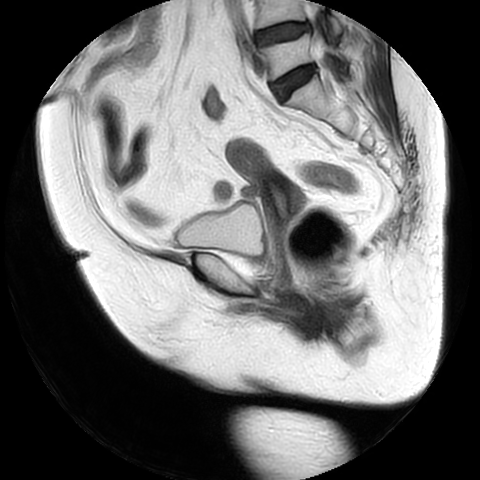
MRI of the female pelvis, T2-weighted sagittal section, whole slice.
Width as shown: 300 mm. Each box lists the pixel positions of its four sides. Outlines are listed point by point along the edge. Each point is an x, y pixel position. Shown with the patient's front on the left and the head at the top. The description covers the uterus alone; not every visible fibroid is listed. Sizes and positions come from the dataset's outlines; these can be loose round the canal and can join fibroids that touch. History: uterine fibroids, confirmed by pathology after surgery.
The slice passes through the endocervical canal and the edge of the endometrial canal.
The uterus with any fibroids lies at outline (235, 139) (250, 140) (264, 149) (275, 167) (297, 189) (295, 208) (277, 225) (270, 220) (265, 203) (249, 181) (227, 160) (227, 142).
Endocervical canal: outline (270, 185) (275, 185) (285, 198) (288, 211) (288, 214) (285, 218) (279, 214) (276, 196) (272, 191).
The endometrium occupies outline (243, 155) (244, 155) (244, 157) (249, 162) (250, 162) (250, 163) (248, 163) (243, 158).